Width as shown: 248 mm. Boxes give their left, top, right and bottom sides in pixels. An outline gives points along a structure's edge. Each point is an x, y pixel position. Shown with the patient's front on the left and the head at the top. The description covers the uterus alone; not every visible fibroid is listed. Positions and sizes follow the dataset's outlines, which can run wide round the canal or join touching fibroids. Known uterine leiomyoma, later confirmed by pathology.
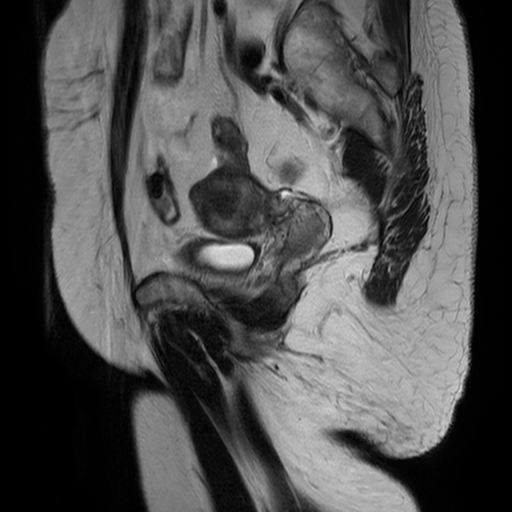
MRI of the uterus, sagittal T2-weighted image, full field of view.
Findings: This image runs through the lateral part of the uterus, away from the endometrium. An intramural/subserosal fibroid at (196, 192) measures 8 x 7 mm.
Impression: Intramural/subserosal uterine fibroid, 8 x 7 mm in this plane.